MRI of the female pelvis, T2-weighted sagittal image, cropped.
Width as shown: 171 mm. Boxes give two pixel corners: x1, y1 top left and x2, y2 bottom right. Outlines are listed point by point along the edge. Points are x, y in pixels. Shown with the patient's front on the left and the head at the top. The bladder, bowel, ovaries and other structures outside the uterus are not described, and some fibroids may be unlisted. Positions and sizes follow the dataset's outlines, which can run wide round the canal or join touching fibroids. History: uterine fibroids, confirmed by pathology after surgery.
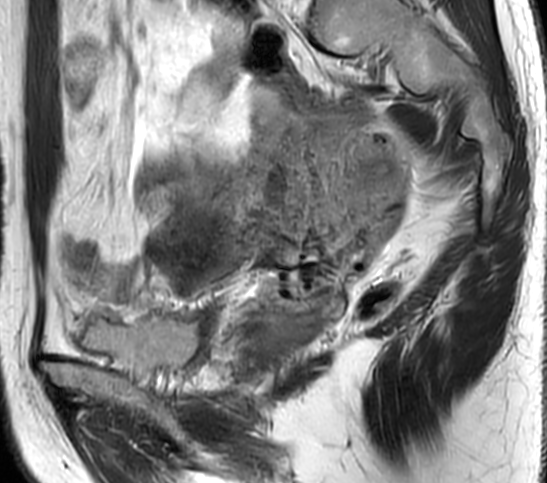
Level: through the edge of the endometrial canal. A 3.4 x 3.0 cm subserosal myoma is seen off the anterior body. It is T2 hypointense to the myometrium.
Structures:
- Uterus with any fibroids (part 1): box x1=145 y1=115 x2=404 y2=298
- Uterus with any fibroids (part 2): box x1=250 y1=313 x2=320 y2=352
- Endometrial canal: box x1=376 y1=166 x2=388 y2=172
- Myoma: box x1=145 y1=207 x2=251 y2=298